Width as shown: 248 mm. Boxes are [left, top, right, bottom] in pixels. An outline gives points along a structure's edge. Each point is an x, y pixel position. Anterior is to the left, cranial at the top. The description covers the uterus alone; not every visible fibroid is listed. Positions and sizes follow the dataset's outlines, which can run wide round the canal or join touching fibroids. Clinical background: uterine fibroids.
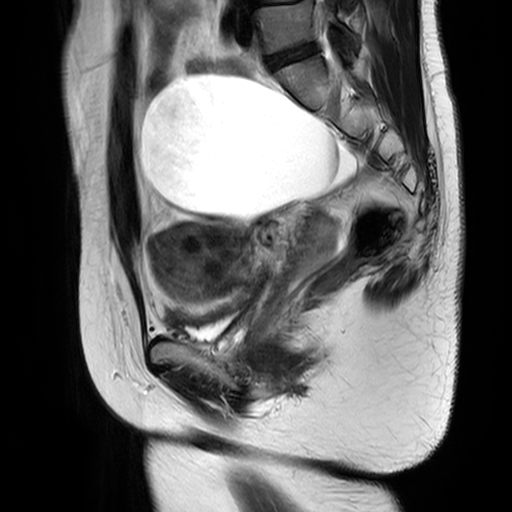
MRI of the uterus, sagittal T2-weighted image, whole slice.
The slice passes through the lateral part of the uterus, away from the endometrium. This slice shows at least four myomas. Myoma 1 at (190, 244): 10 x 8 mm, intramural, T2 hypointense to the myometrium. Myoma 2 at (211, 267): 10 x 8 mm, T2 hypointense to the myometrium. Myoma 3 at (212, 242): 11 x 6 mm. Myoma 4 at (225, 255): 8 x 6 mm, intramural.